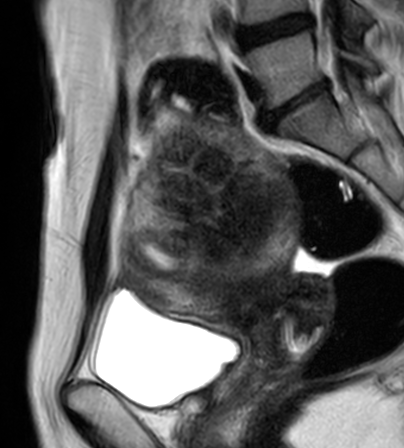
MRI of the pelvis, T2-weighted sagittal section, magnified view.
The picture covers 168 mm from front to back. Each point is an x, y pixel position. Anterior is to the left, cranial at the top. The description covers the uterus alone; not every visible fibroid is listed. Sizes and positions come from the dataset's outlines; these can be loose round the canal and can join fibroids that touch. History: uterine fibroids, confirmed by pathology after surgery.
Findings: Level: through the endometrial and endocervical canals. In this plane the uterus measures 11.0 x 7.8 cm, leiomyomas included. Four leiomyomas are recorded on this image. Leiomyoma 1 at (250, 206): 4.5 x 3.1 cm, in the posterior uterine body, T2 hypointense to the myometrium. Leiomyoma 2 at (177, 194): 2.5 x 1.8 cm, intramural, in the posterior body just below the fundus, T2 hypointense to the myometrium. Leiomyoma 3 at (177, 143): 1.8 x 1.6 cm, intramural/subserosal. Leiomyoma 4 at (211, 244): 2.1 x 1.3 cm, intramural, in the posterior uterine body, T2 hypointense to the myometrium.
Impression: Multiple uterine leiomyomas, the largest 4.5 x 3.1 cm in this plane.